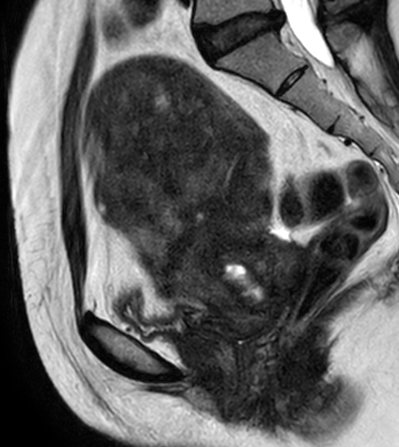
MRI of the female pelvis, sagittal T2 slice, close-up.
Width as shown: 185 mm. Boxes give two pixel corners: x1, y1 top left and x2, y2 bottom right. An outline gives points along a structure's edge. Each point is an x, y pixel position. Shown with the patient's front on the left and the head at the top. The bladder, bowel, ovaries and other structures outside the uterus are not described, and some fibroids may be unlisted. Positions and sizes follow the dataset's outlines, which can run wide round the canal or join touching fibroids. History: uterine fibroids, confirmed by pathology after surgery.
Level: through the endocervical canal and the edge of the endometrial canal. This slice shows at least three leiomyomas. Leiomyoma 1: 5.8 x 4.8 cm, intramural, in the anterior body and fundus, T2 isointense to the myometrium. Leiomyoma 2: 4.1 x 2.5 cm, intramural, in the anterior uterine body, reaching the serosa, T2 isointense to the myometrium. Leiomyoma 3: 1.1 x 0.9 cm, intramural/subserosal, low in the anterior body, near the isthmus, T2 hypointense to the myometrium. At least two nabothian cysts are seen, the largest 4 mm.
Structures:
- Uterus: box x1=81 y1=57 x2=299 y2=337
- Endocervical canal: outline 226,263 239,263 253,275 262,289 262,299 260,301 254,303 254,299 250,294 243,294 243,291 246,290 245,287 235,279 224,278 224,268
- Endometrium: outline 236,158 233,164 232,170 229,175 228,184 226,184 227,171 231,164
- Leiomyoma 1: box x1=94 y1=73 x2=213 y2=176
- Leiomyoma 2: box x1=101 y1=166 x2=177 y2=237
- Leiomyoma 3: box x1=158 y1=281 x2=178 y2=296
- Nabothian cyst 1: box x1=238 y1=266 x2=245 y2=272
- Nabothian cyst 2: box x1=227 y1=266 x2=231 y2=271